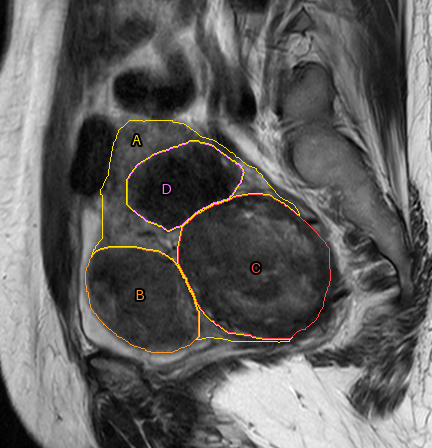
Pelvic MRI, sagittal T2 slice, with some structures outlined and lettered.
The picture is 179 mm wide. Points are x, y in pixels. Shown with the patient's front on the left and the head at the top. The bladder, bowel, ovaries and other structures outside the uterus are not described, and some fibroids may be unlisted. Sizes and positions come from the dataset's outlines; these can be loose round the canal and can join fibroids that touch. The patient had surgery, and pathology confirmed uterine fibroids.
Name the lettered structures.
A: myometrium
B: fibroid 2
C: fibroid 1
D: fibroid 3
Level: through the lateral part of the uterus, away from the endometrium. This slice shows at least three fibroids. Fibroid 1 at (256, 268): 68 x 58 mm, intramural/subserosal. Fibroid 2 at (141, 296): 56 x 39 mm. Fibroid 3 at (170, 187): 50 x 34 mm. All are T2 hypointense to the myometrium.